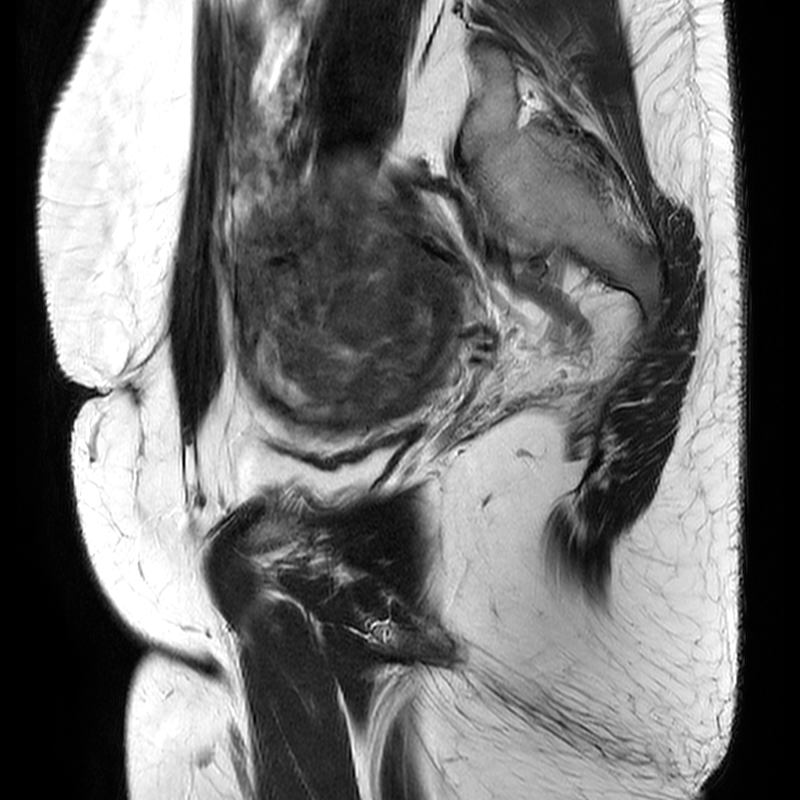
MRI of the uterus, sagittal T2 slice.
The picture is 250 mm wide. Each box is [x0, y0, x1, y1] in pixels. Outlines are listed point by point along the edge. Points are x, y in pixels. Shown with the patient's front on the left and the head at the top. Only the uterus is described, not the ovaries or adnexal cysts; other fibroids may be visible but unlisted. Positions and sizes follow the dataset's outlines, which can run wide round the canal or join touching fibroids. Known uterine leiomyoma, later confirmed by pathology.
This image runs through the lateral part of the uterus. A fibroid measures 67 x 57 mm. It is about isointense to the myometrium on T2.